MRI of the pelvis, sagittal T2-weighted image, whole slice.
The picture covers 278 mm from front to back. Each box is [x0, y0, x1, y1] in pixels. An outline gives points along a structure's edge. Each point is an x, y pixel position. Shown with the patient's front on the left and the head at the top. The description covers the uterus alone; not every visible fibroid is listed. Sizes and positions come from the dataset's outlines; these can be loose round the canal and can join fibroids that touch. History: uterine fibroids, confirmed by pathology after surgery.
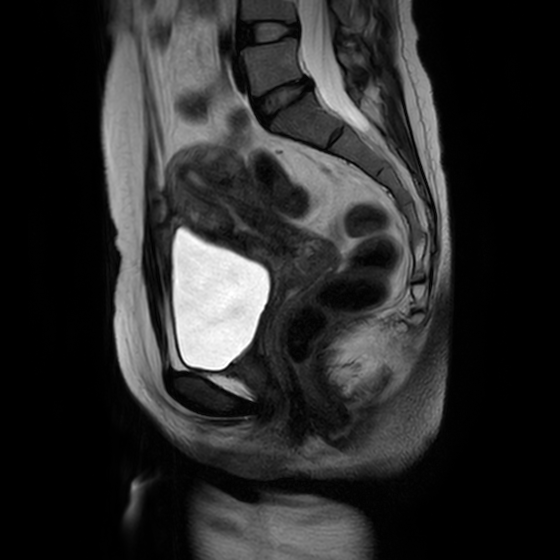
The plane lies through the endometrial canal. This slice shows at least three fibroids. Fibroid 1: 21 x 14 mm, intramural/subserosal, T2 isointense to the myometrium. Fibroid 2: 19 x 14 mm, in the anterior uterine body, T2 isointense to the myometrium. Fibroid 3: 18 x 14 mm, intramural, in the posterior body, T2 isointense to the myometrium.
The whole uterus is seen at outline 199,142 239,153 255,191 273,213 335,246 334,257 318,274 299,286 287,287 259,256 183,221 172,207 166,168 173,153.
The endometrium (part 1) is seen at outline 219,197 233,210 237,217 242,222 251,229 256,231 261,236 252,234 241,228 235,231 235,220 229,213 227,208 220,203.
Endometrium (part 2): box [186, 171, 207, 188].
Fibroid 1 occupies outline 315,239 329,240 335,246 336,253 324,265 312,272 306,272 298,265 299,255 305,244.
Fibroid 2 occupies outline 211,210 225,212 233,218 234,229 229,235 210,235 199,227 199,218 204,213.
Fibroid 3 is seen at outline 223,156 231,157 238,162 245,171 245,180 237,188 227,186 215,174 215,164.